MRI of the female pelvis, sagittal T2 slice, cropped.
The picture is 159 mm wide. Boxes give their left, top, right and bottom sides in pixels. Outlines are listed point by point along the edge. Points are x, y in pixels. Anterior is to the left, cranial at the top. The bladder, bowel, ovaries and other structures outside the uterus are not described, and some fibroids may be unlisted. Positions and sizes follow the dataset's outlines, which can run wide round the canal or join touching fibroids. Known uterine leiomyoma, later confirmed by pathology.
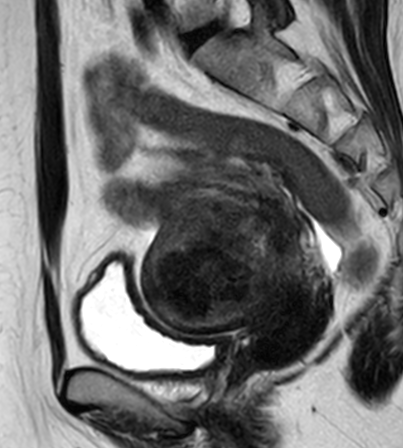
Findings: Level: through the myometrium, with the endometrium out of plane. An intramural/subserosal leiomyoma measures 59 x 48 mm. It bulges the serosal contour. It has heterogeneous T2 signal.
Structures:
- Whole uterus: outline (207, 173) (260, 180) (320, 240) (328, 325) (294, 358) (255, 358) (240, 329) (179, 329) (144, 300) (140, 267) (159, 228) (162, 204) (182, 182)
- Leiomyoma: outline (218, 198) (269, 212) (281, 256) (279, 281) (238, 317) (207, 325) (169, 320) (144, 290) (151, 249) (164, 225) (188, 204)
Impression: Intramural/subserosal uterine leiomyoma, 59 x 48 mm in this plane.